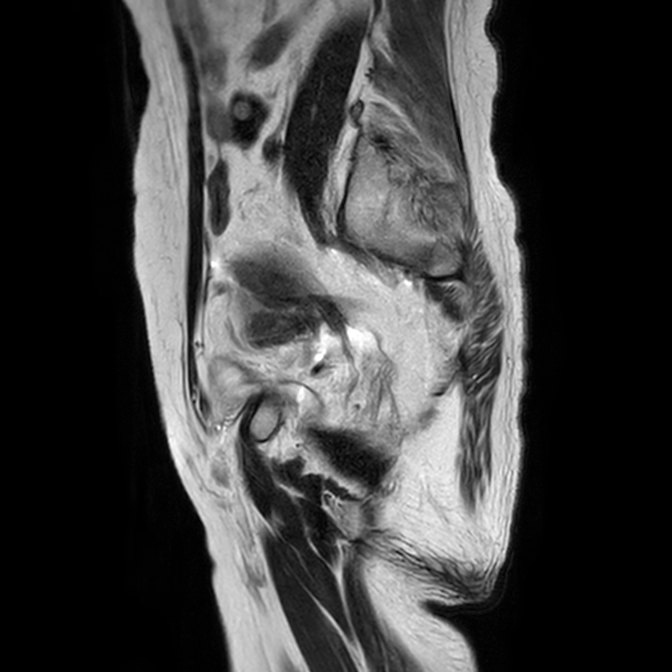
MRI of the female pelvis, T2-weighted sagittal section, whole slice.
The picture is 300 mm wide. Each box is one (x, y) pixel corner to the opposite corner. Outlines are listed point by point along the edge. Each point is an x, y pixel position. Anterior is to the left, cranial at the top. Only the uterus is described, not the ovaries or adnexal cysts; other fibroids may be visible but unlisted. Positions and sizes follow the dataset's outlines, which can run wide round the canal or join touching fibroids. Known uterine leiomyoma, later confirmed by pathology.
The slice passes through fibroid tissue at the edge of the uterus. At least two fibroids are seen. Fibroid 1 at (270, 288): 35 x 17 mm. Fibroid 2 at (264, 330): 26 x 17 mm.